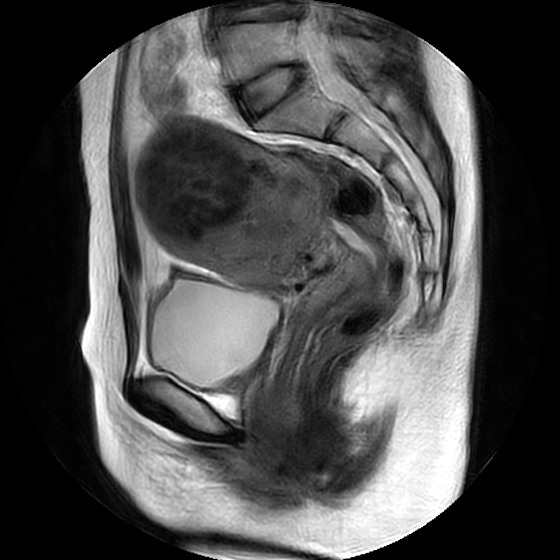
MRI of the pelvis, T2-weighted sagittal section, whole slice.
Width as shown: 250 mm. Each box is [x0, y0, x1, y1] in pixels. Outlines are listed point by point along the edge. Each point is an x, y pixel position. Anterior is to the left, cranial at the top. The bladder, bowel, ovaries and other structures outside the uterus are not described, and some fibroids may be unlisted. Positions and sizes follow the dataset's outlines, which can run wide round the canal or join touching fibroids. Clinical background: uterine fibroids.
The plane lies through the lateral part of the uterus. A 53 x 50 mm intramural fibroid is seen. It lies within the myometrium and reaches the serosal surface. It is T2 hypointense to the myometrium.
On this image:
- Uterus with any fibroids: outline 173,116 204,118 265,149 298,157 319,184 328,225 368,261 372,284 305,316 297,310 295,293 238,283 166,251 142,217 136,168 147,132
- Fibroid: outline 177,126 218,134 241,156 251,178 249,203 240,220 189,242 157,228 140,197 142,162 160,135